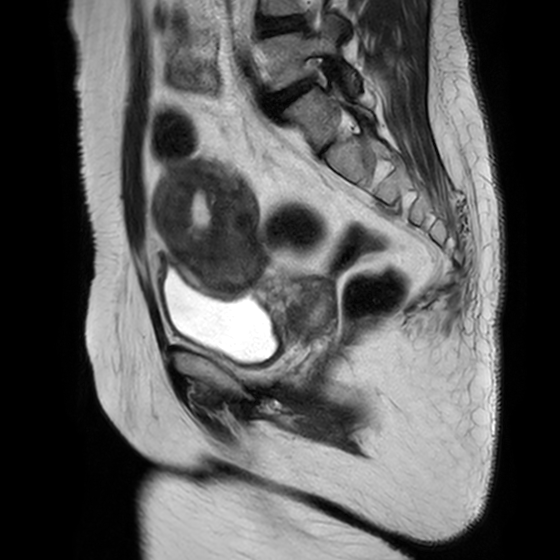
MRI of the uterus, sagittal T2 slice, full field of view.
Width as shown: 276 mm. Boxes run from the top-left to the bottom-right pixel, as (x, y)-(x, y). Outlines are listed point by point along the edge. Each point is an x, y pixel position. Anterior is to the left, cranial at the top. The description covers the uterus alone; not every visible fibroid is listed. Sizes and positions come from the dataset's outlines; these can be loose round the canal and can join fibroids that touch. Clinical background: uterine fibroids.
Findings: Level: through the body of the uterus and its endometrium. There is a 10 x 8 mm intramural fibroid in the posterior body at (244, 220). It lies 12 mm from the endometrium. On T2 it is hypointense relative to the myometrium.
Impression: Intramural uterine fibroid, 10 x 8 mm in this plane.